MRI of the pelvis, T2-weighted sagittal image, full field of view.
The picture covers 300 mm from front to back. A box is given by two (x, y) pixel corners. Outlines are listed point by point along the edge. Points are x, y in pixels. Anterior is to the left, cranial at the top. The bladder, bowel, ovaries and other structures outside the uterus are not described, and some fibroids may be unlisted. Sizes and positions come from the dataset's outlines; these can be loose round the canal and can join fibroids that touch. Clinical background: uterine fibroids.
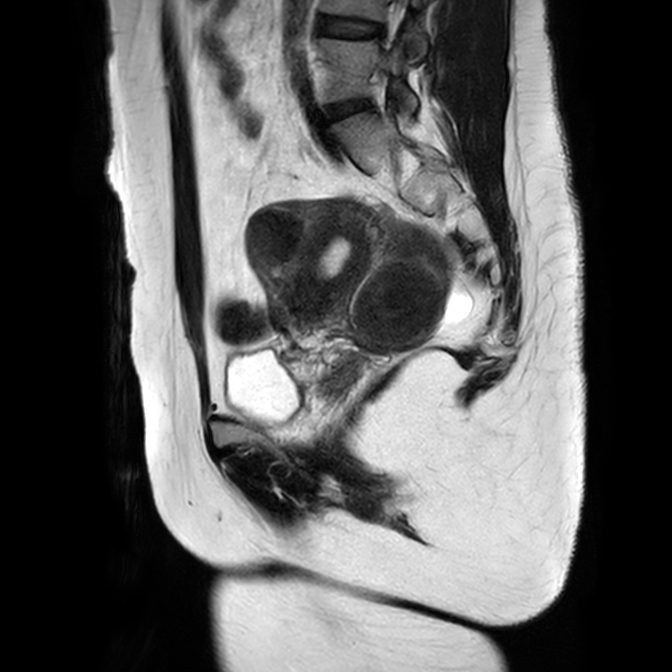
This image runs through the body of the uterus and its endometrium. This slice shows at least three fibroids. Fibroid 1: 42 x 36 mm, in the posterior uterine body, T2 hypointense to the myometrium. Fibroid 2: 26 x 25 mm, intramural, in the anterior uterine body, T2 hypointense to the myometrium. Fibroid 3: 10 x 6 mm, intramural. Fibroid 1 is larger on neighboring slices.
The uterus is seen at outline (334, 198) (362, 203) (434, 232) (454, 252) (456, 271) (442, 324) (417, 346) (377, 351) (357, 343) (344, 295) (316, 322) (283, 324) (270, 317) (265, 289) (245, 247) (250, 217) (285, 200).
The endometrial canal lies at outline (337, 237) (347, 241) (349, 254) (338, 272) (333, 277) (327, 278) (319, 272) (319, 260) (328, 244).
Fibroid 1: outline (400, 261) (425, 267) (438, 280) (441, 295) (427, 323) (411, 339) (387, 343) (357, 327) (354, 304) (378, 265).
Fibroid 2 occupies outline (274, 208) (286, 210) (303, 221) (303, 231) (296, 252) (288, 260) (267, 264) (252, 247) (249, 227) (254, 216).
Fibroid 3 occupies box (432, 253)-(451, 267).